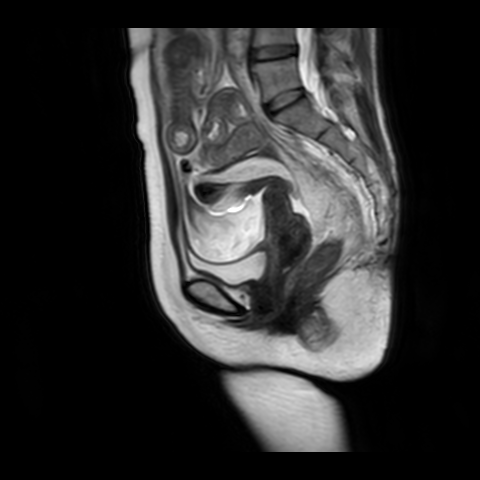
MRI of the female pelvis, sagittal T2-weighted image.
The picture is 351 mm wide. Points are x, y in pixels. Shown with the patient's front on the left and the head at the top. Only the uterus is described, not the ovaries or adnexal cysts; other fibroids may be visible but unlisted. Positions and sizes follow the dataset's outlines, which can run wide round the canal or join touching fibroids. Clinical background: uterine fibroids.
The plane lies through the myometrium, with the endometrium out of plane.
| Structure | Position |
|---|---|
| myometrium | (291, 232) |